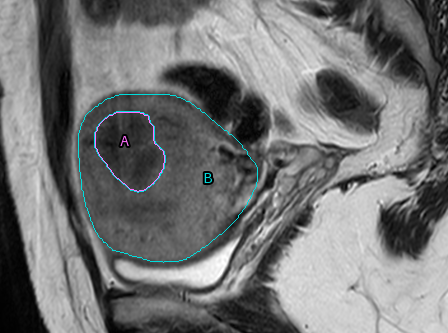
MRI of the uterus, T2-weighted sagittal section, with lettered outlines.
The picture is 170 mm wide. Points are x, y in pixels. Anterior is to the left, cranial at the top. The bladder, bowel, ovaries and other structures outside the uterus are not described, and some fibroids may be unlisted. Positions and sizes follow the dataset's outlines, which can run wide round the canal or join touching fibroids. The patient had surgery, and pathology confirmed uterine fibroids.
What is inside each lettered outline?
A: myoma
B: myometrium
This image runs through the lateral part of the uterus. There is a 3.2 x 2.4 cm intramural myoma. This slice cuts it off-center. On T2 it is hypointense relative to the myometrium.